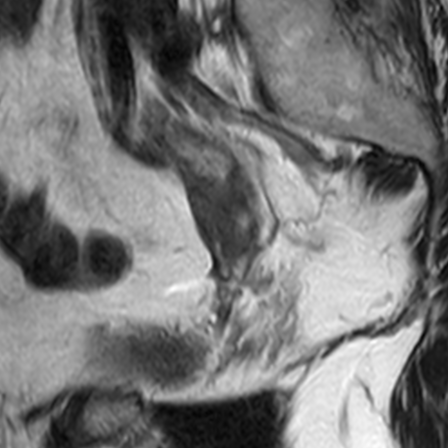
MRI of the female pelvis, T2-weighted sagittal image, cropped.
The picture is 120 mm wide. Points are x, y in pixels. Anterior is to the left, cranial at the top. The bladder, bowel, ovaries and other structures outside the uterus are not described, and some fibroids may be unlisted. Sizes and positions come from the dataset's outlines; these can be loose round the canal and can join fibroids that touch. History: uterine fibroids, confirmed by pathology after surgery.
The slice passes through the lateral part of the uterus. A 6 x 4 mm intramural leiomyoma is seen.
Myometrium: (228, 242).
The leiomyoma lies at (242, 221).